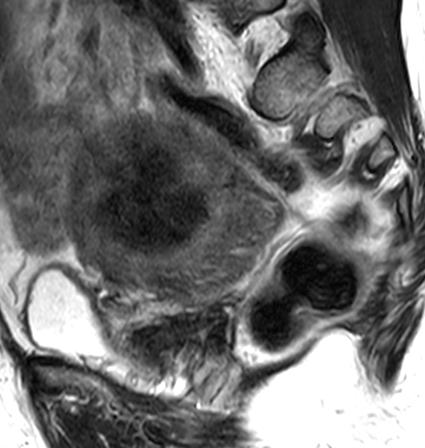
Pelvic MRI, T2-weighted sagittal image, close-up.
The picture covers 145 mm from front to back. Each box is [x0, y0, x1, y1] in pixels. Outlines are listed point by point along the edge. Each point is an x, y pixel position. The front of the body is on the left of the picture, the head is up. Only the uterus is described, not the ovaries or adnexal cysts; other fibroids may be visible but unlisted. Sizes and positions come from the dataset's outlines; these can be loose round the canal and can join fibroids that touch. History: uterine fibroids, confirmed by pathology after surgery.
This image runs through the lateral part of the uterus. There is a 4.1 x 3.8 cm intramural leiomyoma. It is hypointense to the myometrium on T2.
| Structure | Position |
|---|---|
| whole uterus | outline 134,121 152,121 207,146 286,217 251,268 196,304 119,290 92,274 74,251 66,222 74,159 90,136 |
| leiomyoma | outline 134,148 166,151 186,175 173,188 195,188 209,203 209,219 163,256 122,246 105,227 91,222 98,198 117,183 102,168 127,162 |